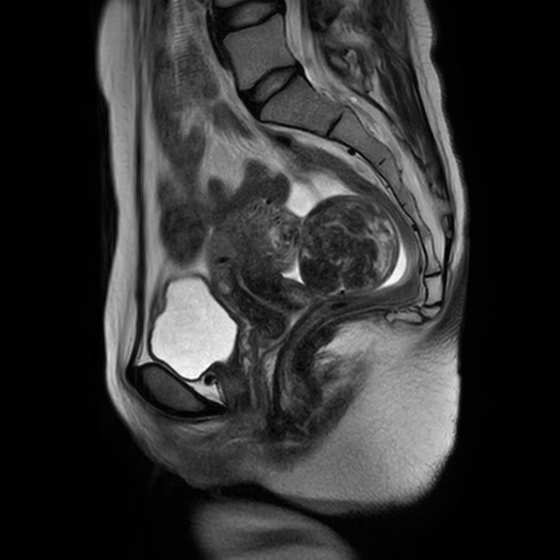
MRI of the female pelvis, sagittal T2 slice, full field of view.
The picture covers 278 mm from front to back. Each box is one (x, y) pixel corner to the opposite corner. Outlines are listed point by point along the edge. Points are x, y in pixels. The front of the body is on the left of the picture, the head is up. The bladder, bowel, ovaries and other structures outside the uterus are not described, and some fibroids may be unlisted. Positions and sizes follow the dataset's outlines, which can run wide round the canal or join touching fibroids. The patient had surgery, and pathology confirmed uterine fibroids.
This image runs through the cervix and its canal but beside the endometrium. A subserosal leiomyoma measures 55 x 52 mm. It is heterogeneous on T2, with areas of lower and higher signal.